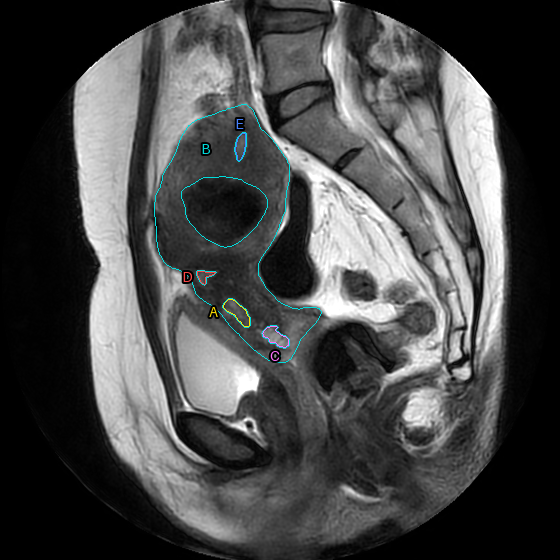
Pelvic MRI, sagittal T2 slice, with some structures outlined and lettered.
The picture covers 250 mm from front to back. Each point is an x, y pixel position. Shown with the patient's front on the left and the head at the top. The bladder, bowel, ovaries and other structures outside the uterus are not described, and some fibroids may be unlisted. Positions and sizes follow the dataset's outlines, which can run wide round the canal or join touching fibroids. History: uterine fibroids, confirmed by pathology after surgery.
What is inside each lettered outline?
A: endocervical canal
B: myometrium
C: nabothian cyst
D: endometrial canal
E: endometrial canal
Level: through the endometrial canal. There is a 3.9 x 3.1 cm intramural myoma. It is T2 hypointense to the myometrium. There are nabothian cysts, up to 1.3 cm.